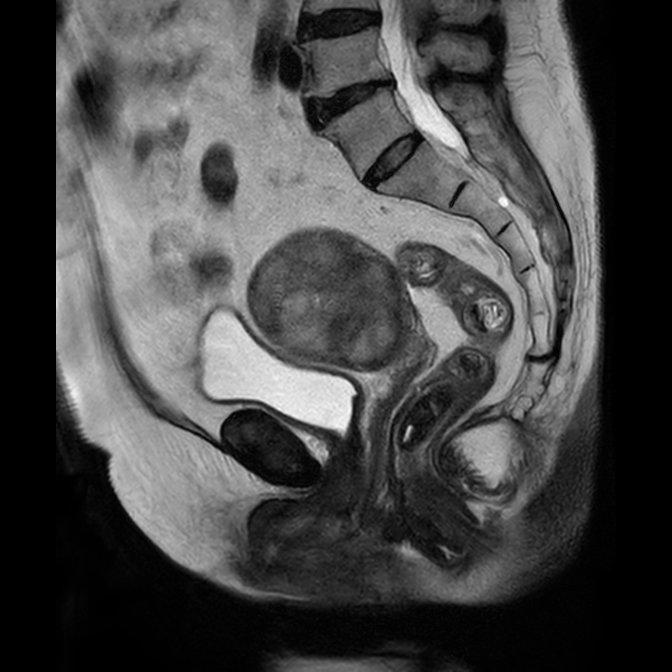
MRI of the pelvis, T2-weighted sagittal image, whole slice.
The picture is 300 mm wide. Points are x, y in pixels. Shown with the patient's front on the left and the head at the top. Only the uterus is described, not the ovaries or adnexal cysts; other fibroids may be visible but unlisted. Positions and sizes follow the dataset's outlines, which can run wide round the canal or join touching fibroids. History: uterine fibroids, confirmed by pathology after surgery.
Level: through the lateral part of the uterus, away from the endometrium. There is a 70 x 55 mm intramural/subserosal myoma. It lies mostly within the myometrium and has a subserosal part. It is about isointense to the myometrium on T2.
Myometrium: (406, 310).
The myoma is seen at (322, 297).